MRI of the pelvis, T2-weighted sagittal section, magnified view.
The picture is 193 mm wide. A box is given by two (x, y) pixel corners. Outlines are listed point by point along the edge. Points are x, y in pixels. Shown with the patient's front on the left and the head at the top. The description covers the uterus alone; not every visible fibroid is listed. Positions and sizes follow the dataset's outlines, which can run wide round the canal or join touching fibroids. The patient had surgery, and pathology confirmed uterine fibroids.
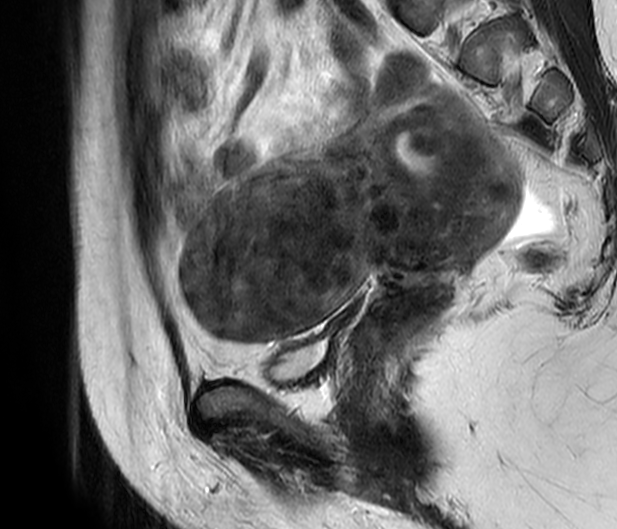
The slice passes through the endometrial canal. At least four fibroids are seen. Fibroid 1 at (286, 245): 73 x 53 mm, subserosal, T2 isointense to the myometrium. Fibroid 2 at (422, 143): 10 x 10 mm, submucosal, T2 hypointense to the myometrium. Fibroid 3 at (423, 114): 7 x 6 mm. Fibroid 4 at (500, 189): 8 x 5 mm, intramural, in the posterior uterine body.